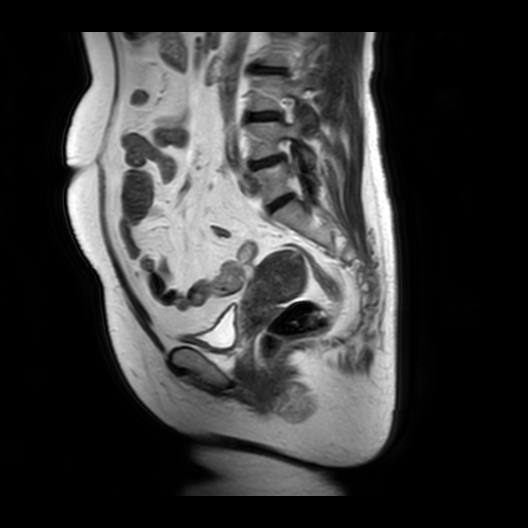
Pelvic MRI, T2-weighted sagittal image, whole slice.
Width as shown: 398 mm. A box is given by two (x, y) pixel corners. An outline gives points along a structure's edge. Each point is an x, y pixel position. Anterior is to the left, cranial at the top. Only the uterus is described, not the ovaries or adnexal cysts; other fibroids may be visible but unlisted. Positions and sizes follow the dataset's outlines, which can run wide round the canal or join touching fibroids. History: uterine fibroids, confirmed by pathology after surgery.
This image runs through the lateral part of the uterus.
[{"name": "uterus with any fibroids", "at": "outline (282, 250) (294, 250) (302, 256) (305, 263) (304, 292) (293, 300) (279, 302) (269, 321) (254, 328) (241, 310) (241, 301) (261, 261) (268, 254)"}]